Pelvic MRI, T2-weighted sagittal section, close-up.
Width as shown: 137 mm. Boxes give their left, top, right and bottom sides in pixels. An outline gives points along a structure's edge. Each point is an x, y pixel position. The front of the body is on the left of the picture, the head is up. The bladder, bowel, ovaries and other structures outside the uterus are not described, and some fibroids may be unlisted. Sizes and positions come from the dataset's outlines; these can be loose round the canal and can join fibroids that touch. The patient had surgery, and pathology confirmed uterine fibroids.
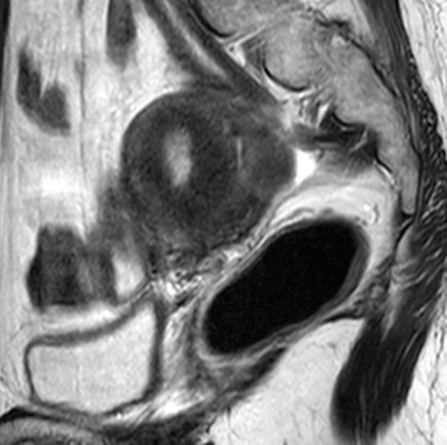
Findings: This image runs through the endometrial canal. There is a 19 x 19 mm intramural/subserosal leiomyoma low in the posterior body, near the isthmus. It lies mostly within the myometrium and has a subserosal part. This slice cuts it off-center.
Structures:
- Uterus with any fibroids: outline (183, 93) (254, 109) (295, 148) (297, 174) (234, 243) (213, 248) (189, 268) (144, 268) (117, 185) (125, 133) (145, 107)
- Endometrium: outline (177, 123) (191, 134) (191, 172) (183, 186) (174, 188) (161, 174) (161, 142) (163, 134)
- Leiomyoma: outline (270, 133) (281, 134) (295, 148) (297, 174) (286, 188) (262, 191) (243, 178) (241, 153) (254, 137)
Impression: Intramural/subserosal uterine leiomyoma, 19 x 19 mm in this plane.